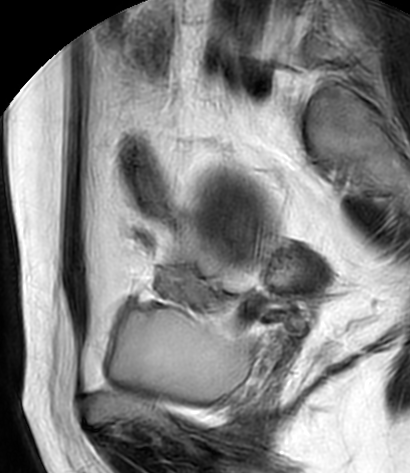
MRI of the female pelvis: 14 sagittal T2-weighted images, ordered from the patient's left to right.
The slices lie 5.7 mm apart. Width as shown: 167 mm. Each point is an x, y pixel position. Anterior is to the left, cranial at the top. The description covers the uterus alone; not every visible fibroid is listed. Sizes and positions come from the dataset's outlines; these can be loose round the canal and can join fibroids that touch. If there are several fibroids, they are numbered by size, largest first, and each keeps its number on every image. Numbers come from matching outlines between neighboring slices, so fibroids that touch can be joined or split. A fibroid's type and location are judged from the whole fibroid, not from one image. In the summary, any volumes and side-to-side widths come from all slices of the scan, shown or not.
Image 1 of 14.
The plane lies through the left lateral part of the uterus, away from the endometrium. Points: myometrium (235, 222).
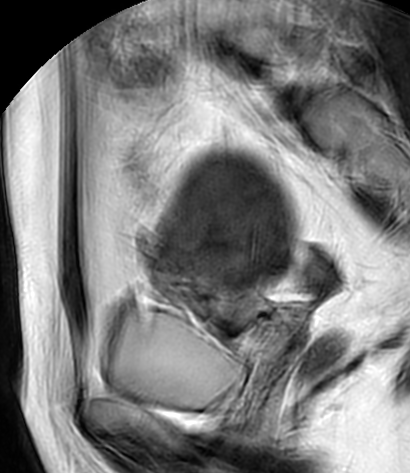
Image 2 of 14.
Level: through the left lateral part of the uterus. Points: myometrium (229, 221).
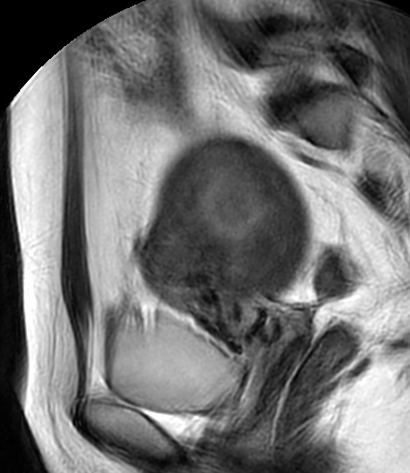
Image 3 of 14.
Level: through the left lateral part of the uterus, away from the endometrium. One myoma is recorded on this image. Myoma 1: 2.7 x 2.5 cm, in the posterior uterine body, intermediate T2 signal. Points: myometrium (188, 266), myoma 1 (232, 204).
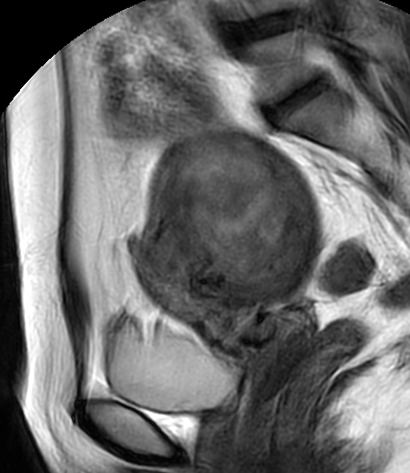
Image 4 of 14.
The plane lies through the left lateral part of the uterus, away from the endometrium. At least one myoma is seen. Myoma 1: 6.2 x 4.7 cm, intramural, in the posterior body. Points: myometrium (175, 271), myoma 1 (253, 222).
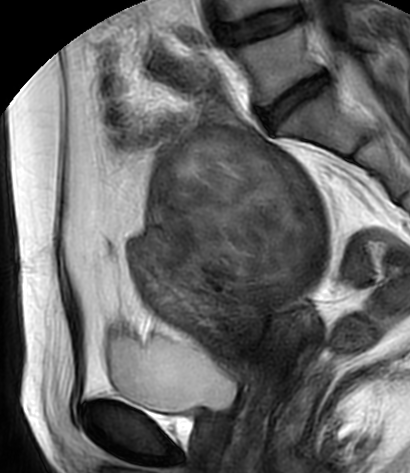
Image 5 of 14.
Level: through the left lateral part of the uterus, away from the endometrium. One myoma is recorded on this image. Myoma 1: 6.7 x 5.0 cm, intramural, in the posterior uterine body. Points: myometrium (249, 322), myoma 1 (249, 210).
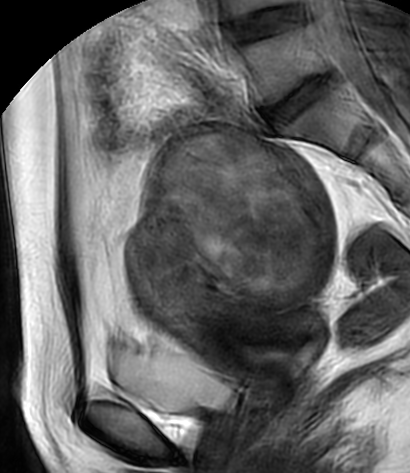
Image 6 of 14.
This image runs through the endocervical canal, with the endometrium out of plane. At least one myoma is seen. Myoma 1: 7.6 x 4.8 cm, intramural, in the posterior uterine body, intermediate T2 signal. Points: myometrium (168, 280), endocervical canal (267, 354), myoma 1 (246, 219).
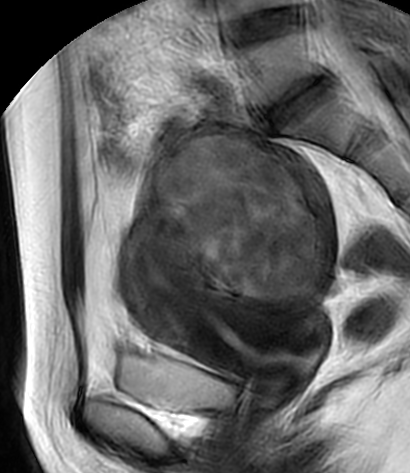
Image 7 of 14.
The slice passes along the endocervical canal and up the endometrial canal. One myoma is recorded on this image. Myoma 1: 7.7 x 5.3 cm, intramural, in the posterior body, intermediate T2 signal. Points: myometrium (174, 316), endocervical canal (305, 362), endometrium (154, 275), myoma 1 (246, 211).
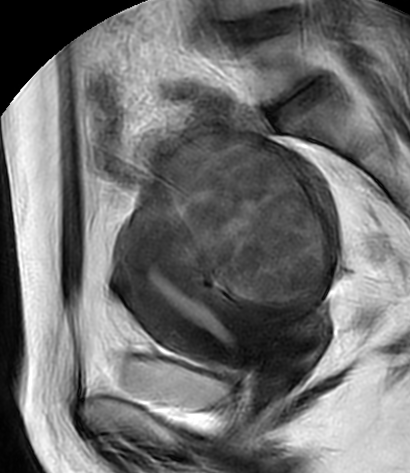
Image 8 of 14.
This image runs through the body of the uterus and its endometrium. At least two myomas are seen. Myoma 1: 8.1 x 5.4 cm, intramural, in the posterior body. Myoma 2: 9 x 9 mm, intramural/subserosal, at the anterior fundus, T2 hypointense to the myometrium. Points: cervical stroma (271, 342), endometrium (195, 311), myoma 1 (260, 239), myoma 2 (120, 286).
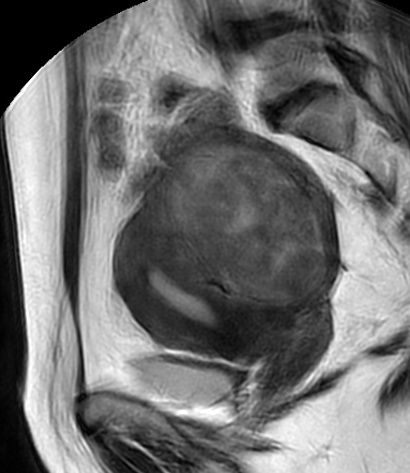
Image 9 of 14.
The plane lies through the endometrial canal. Two myomas are recorded on this image. Myoma 1: 7.8 x 5.3 cm, intramural, in the posterior uterine body, intermediate T2 signal. Myoma 2: 10 x 7 mm, intramural/subserosal, in the anterior fundus. Points: myometrium (247, 331), endometrium (192, 307), myoma 1 (239, 216), myoma 2 (125, 287).
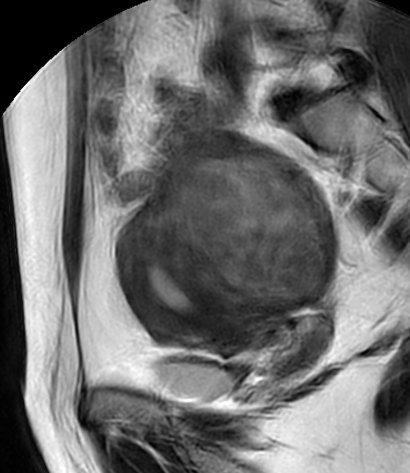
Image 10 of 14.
Level: through the body of the uterus and its endometrium. One myoma is recorded on this image. Myoma 1: 7.2 x 4.8 cm, intramural, in the posterior uterine body, intermediate T2 signal. Points: myometrium (223, 319), endometrium (173, 297), myoma 1 (239, 212).
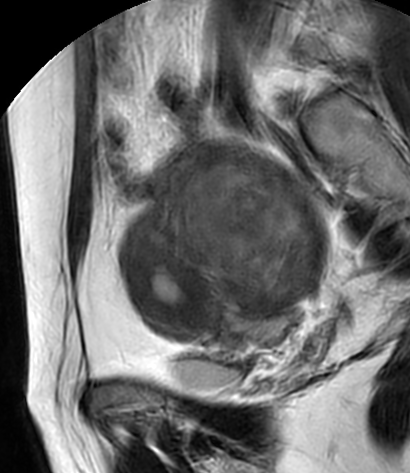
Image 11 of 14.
The slice passes through the body of the uterus and its endometrium. At least one myoma is seen. Myoma 1: 6.4 x 4.0 cm, intramural, in the posterior uterine body. Points: myometrium (156, 241), endometrium (164, 288), myoma 1 (256, 237).
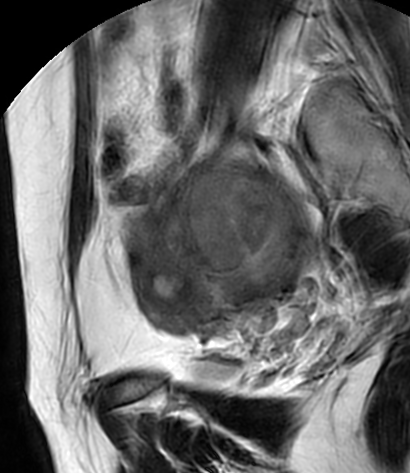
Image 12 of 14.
This image runs through the myometrium, at the margin of the endometrial canal. At least one myoma is seen. Myoma 1: 3.9 x 3.5 cm, in the posterior uterine body. Points: myometrium (205, 301), endometrium (161, 285), myoma 1 (233, 218).
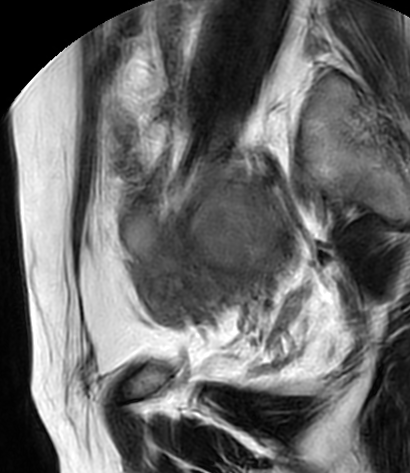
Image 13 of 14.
The plane lies through the right lateral part of the uterus, away from the endometrium. One myoma is recorded on this image. Myoma 1: 4.1 x 3.5 cm, in the posterior body. Points: myometrium (178, 285), myoma 1 (238, 227).
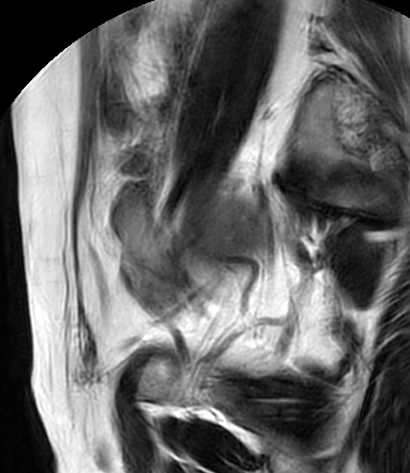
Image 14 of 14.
The slice passes through the right lateral part of the uterus. Points: myometrium (164, 272).
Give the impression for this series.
- Anteverted uterus.
- Uterine size with any fibroids: about 11.7 x 9.7 x 8.0 cm, 380 mL.
- There are at least two myomas.
- Myoma 1, the largest (image 9): 7.8 x 5.3 x 6.3 cm, intramural, in the posterior body, intermediate T2 signal.
- Myoma 2 (image 8): 9 x 9 mm, intramural/subserosal, in the anterior fundus, T2 hypointense to the myometrium.
- The myomas together take up about 135 mL.